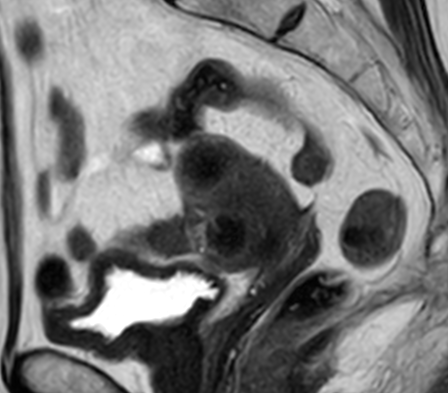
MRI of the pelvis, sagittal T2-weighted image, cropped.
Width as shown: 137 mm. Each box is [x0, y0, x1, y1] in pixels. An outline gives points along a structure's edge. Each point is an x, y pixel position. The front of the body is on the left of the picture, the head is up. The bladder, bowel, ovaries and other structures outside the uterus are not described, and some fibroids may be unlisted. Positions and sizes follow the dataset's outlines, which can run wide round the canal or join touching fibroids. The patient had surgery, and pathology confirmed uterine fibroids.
Level: through the myometrium, at the margin of the endometrial canal. Three myomas are recorded on this image. Myoma 1 at (210, 163): 17 x 14 mm, intramural/subserosal. Myoma 2 at (225, 233): 14 x 13 mm. Myoma 3 at (269, 248): 11 x 9 mm. All are hypointense to the myometrium on T2. A 3 mm nabothian cyst is seen.